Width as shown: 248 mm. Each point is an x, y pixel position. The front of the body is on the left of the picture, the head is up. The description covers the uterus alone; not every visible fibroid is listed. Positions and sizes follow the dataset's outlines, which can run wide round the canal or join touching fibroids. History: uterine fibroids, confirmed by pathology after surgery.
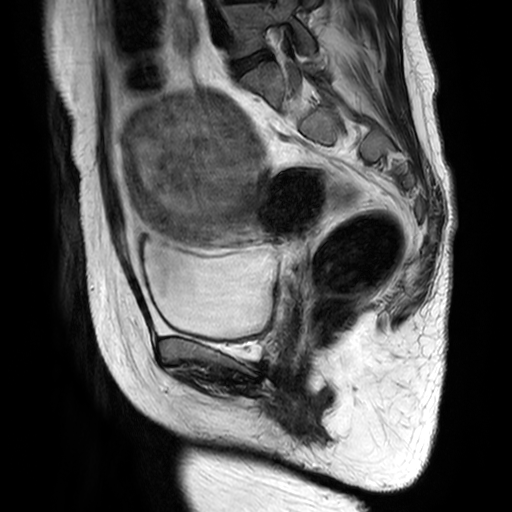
MRI of the pelvis, sagittal T2-weighted image, full field of view.
Findings: Level: through the lateral part of the uterus. A leiomyoma measures 70 x 54 mm. It is T2 isointense to the myometrium.
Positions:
- Myometrium: (240, 231)
- Leiomyoma: (193, 160)
Impression: Uterine leiomyoma, 70 x 54 mm in this plane.